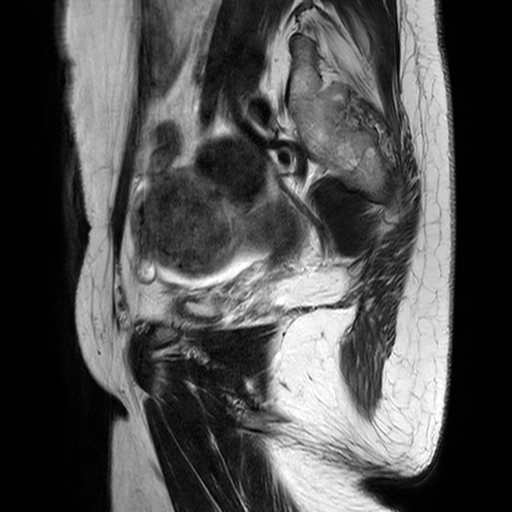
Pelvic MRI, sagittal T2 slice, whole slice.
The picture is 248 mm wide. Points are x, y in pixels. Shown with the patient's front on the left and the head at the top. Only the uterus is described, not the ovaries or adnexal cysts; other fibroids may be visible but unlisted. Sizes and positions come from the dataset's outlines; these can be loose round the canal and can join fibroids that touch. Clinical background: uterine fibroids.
The slice passes through the lateral part of the uterus. At least three fibroids are seen. Fibroid 1: 47 x 41 mm, intramural, reaching the serosa, T2 hypointense to the myometrium. Fibroid 2: 39 x 32 mm, T2 hypointense to the myometrium. Fibroid 3: 35 x 25 mm, T2 isointense to the myometrium.
The myometrium lies at (143, 246).
Fibroid 1: (184, 218).
Fibroid 2 lies at (235, 166).
Fibroid 3 is seen at (275, 228).